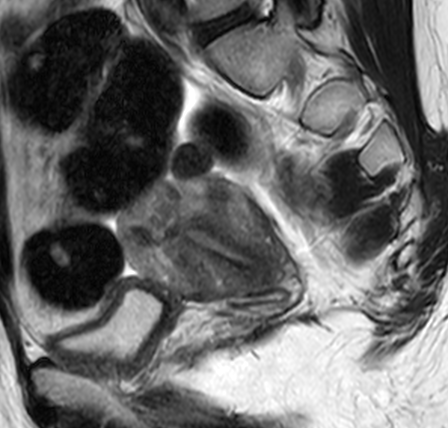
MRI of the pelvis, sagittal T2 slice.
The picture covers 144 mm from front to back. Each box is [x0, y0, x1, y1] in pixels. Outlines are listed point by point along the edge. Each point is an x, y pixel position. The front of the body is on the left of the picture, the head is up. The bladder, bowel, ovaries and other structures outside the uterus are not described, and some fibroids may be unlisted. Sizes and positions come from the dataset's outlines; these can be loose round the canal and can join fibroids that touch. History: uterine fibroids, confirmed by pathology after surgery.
Findings: The slice passes through the endometrial canal. At least two fibroids are seen. Fibroid 1: 15 x 13 mm, subserosal, off the fundus, T2 hypointense to the myometrium. Fibroid 2: 10 x 6 mm, intramural, at the anterior fundus. More than half of fibroid 1 projects beyond the myometrium.
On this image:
- Whole uterus: outline 183,144 210,148 208,169 233,181 264,216 293,269 285,284 196,299 130,267 118,245 118,216 150,186 175,175 172,159
- Endometrial canal: outline 190,228 207,234 254,264 243,264 229,260 202,246 187,236
- Fibroid 1: outline 183,144 195,144 210,148 214,160 207,172 190,178 177,178 172,171 172,159
- Fibroid 2: box [130, 226, 157, 245]
Impression: Multiple uterine fibroids, the largest 15 x 13 mm in this plane.